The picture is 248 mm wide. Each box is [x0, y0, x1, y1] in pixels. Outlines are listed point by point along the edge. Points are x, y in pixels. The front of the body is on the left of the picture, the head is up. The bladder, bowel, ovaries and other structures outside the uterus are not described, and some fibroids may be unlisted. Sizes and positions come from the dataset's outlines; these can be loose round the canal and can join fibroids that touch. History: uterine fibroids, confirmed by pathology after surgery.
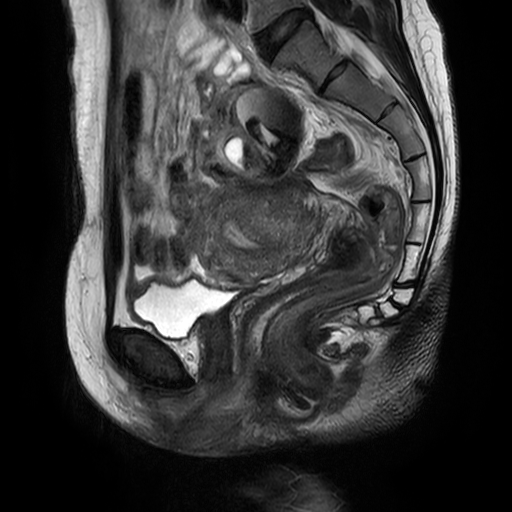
MRI of the female pelvis, sagittal T2-weighted image, full field of view.
Findings: The plane lies through the endometrial canal. An intramural leiomyoma in the posterior body just above the isthmus at (285, 210) measures 26 x 15 mm. It is about isointense to the myometrium on T2. Endometrial thickness is about 6 mm here.
Impression: Intramural uterine leiomyoma, 26 x 15 mm in this plane.